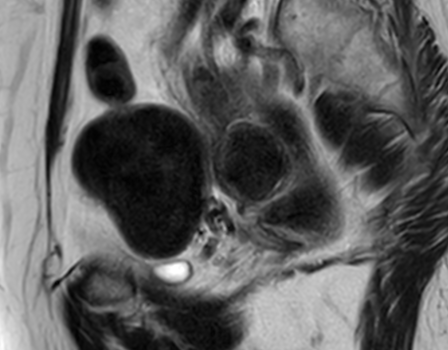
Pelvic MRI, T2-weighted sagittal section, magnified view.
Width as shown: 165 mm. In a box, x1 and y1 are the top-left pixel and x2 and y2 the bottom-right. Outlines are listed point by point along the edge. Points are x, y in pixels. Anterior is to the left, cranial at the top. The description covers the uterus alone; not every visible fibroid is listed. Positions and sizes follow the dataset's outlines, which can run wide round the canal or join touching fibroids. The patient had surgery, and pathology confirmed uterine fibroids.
Level: through the lateral part of the uterus. At least four leiomyomas are seen. Leiomyoma 1: 5.9 x 4.8 cm. Leiomyoma 2: 2.8 x 2.5 cm, intramural. Leiomyoma 3: 2.6 x 1.8 cm, intramural. Leiomyoma 4: 2.2 x 1.1 cm, intramural. All are T2 hypointense to the myometrium.
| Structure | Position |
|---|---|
| uterus | outline 198,65 212,73 245,74 266,96 297,105 344,206 339,242 306,247 263,228 237,227 208,192 187,243 175,255 147,257 129,246 109,208 79,184 73,151 97,118 117,109 156,106 196,130 200,126 187,86 |
| leiomyoma 1 | outline 133,106 176,113 203,144 204,207 198,228 171,257 136,253 109,208 75,179 73,151 86,125 |
| leiomyoma 2 | outline 247,125 266,128 284,147 288,159 286,173 274,190 253,199 242,198 224,183 222,165 230,132 |
| leiomyoma 3 | outline 310,183 322,188 329,202 324,228 301,232 281,224 263,223 261,216 265,210 279,203 298,187 |
| leiomyoma 4 | outline 271,108 289,113 300,125 306,138 309,147 297,161 296,155 286,140 267,124 269,112 |